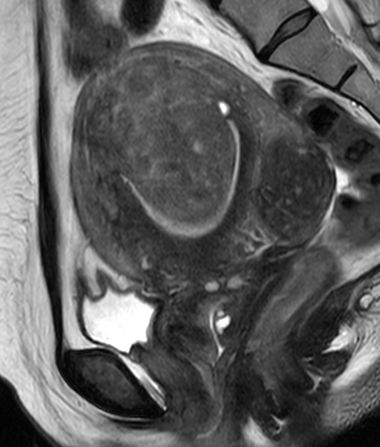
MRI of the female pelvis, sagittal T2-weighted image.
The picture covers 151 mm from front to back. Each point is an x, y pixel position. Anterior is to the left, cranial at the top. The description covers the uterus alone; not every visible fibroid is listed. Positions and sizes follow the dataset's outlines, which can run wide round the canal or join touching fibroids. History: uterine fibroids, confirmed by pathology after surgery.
The slice passes along the endocervical canal and up the endometrial canal. This slice shows at least two leiomyomas. Leiomyoma 1: 6.9 x 4.5 cm, submucosal. Leiomyoma 2: 4.2 x 3.1 cm, intramural/subserosal, T2 hypointense to the myometrium. Leiomyoma 1 borders the endometrium but lies partly within the myometrium. There are nabothian cysts, up to 8 mm.
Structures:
- Myometrium: (232, 263)
- Endometrium: (196, 230)
- Endocervical canal: (213, 308)
- Leiomyoma 1: (177, 145)
- Leiomyoma 2: (298, 180)
- Nabothian cyst 1: (221, 324)
- Nabothian cyst 2: (221, 313)